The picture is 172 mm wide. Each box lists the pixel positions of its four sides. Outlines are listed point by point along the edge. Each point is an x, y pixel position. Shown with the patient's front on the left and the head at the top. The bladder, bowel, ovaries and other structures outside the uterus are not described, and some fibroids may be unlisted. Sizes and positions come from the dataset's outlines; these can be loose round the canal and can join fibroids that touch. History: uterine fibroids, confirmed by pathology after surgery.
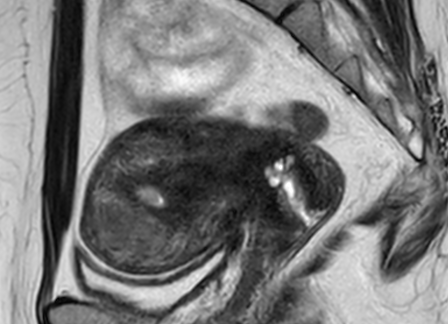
MRI of the uterus, sagittal T2-weighted image, close-up.
Findings: The plane lies through the endometrial and endocervical canals. The uterus lies anteverted. In this plane the uterus measures 10.3 x 6.2 cm, leiomyomas included. This slice shows at least two leiomyomas. Leiomyoma 1: 3.4 x 2.1 cm, at the anterior fundus, intermediate T2 signal. Leiomyoma 2: 2.7 x 1.8 cm, intramural, in the posterior body just below the fundus, heterogeneous T2 signal. There are nabothian cysts, up to 1.4 cm.
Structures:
- Whole uterus: outline (170, 117) (225, 118) (292, 132) (332, 157) (344, 186) (331, 206) (280, 252) (260, 249) (261, 211) (255, 203) (232, 233) (168, 270) (114, 268) (83, 238) (85, 186) (103, 152) (121, 134) (145, 118)
- Endocervical canal: outline (283, 169) (291, 174) (296, 190) (303, 199) (304, 211) (316, 214) (313, 224) (306, 226) (291, 209) (289, 196) (291, 197) (294, 195) (294, 188) (290, 181) (288, 179) (284, 184) (283, 179) (280, 178) (278, 172)
- Endometrial canal: box left=135, top=188, right=164, bottom=206
- Leiomyoma 1: outline (106, 183) (157, 220) (163, 227) (163, 244) (138, 256) (117, 255) (104, 245) (96, 233) (93, 197) (98, 186)
- Leiomyoma 2: outline (153, 127) (179, 134) (184, 148) (179, 160) (155, 172) (127, 172) (119, 164) (117, 150) (134, 132)
- Nabothian cyst 1: outline (287, 156) (291, 156) (291, 163) (287, 164) (287, 170) (283, 168) (278, 171) (275, 171) (280, 179) (278, 184) (269, 184) (269, 177) (266, 175) (267, 167) (275, 171) (275, 162) (277, 162) (281, 157) (282, 162) (285, 164)
- Nabothian cyst 2: box left=284, top=181, right=293, bottom=196
- Nabothian cyst 3: box left=310, top=210, right=313, bottom=212
Impression: Multiple uterine leiomyomas, the largest 3.4 x 2.1 cm in this plane.